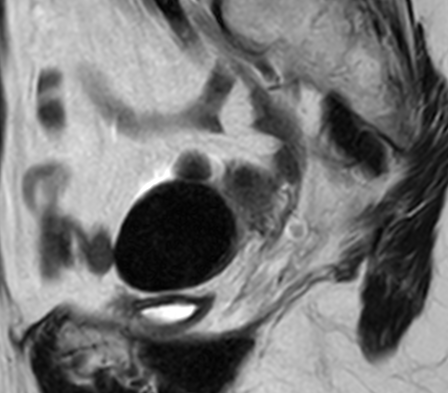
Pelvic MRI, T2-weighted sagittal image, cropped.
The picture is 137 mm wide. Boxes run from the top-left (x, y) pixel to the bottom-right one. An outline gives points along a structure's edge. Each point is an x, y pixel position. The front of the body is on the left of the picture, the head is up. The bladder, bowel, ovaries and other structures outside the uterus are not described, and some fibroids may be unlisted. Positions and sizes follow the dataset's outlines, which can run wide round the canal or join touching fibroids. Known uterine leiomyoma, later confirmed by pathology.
Findings: The slice passes through the lateral part of the uterus. At least three myomas are seen. Myoma 1: 4.1 x 3.4 cm, T2 hypointense to the myometrium. Myoma 2: 2.1 x 1.4 cm, intramural/subserosal, heterogeneous T2 signal. Myoma 3: 1.3 x 1.0 cm.
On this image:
- Whole uterus: outline 184,148 204,152 215,168 243,158 269,170 279,196 274,218 212,277 174,290 140,290 116,271 118,235 132,204 178,174 173,163
- Myoma 1: outline 166,179 197,181 228,202 236,254 199,284 140,290 119,277 114,246 132,204
- Myoma 2: outline 231,158 243,158 269,170 277,184 279,201 262,210 248,209 235,201 225,188 223,166
- Myoma 3: outline 184,148 197,148 207,155 212,166 207,179 179,176 173,170 176,157
Impression: Uterine myomas; the largest on this image measures 4.1 x 3.4 cm.